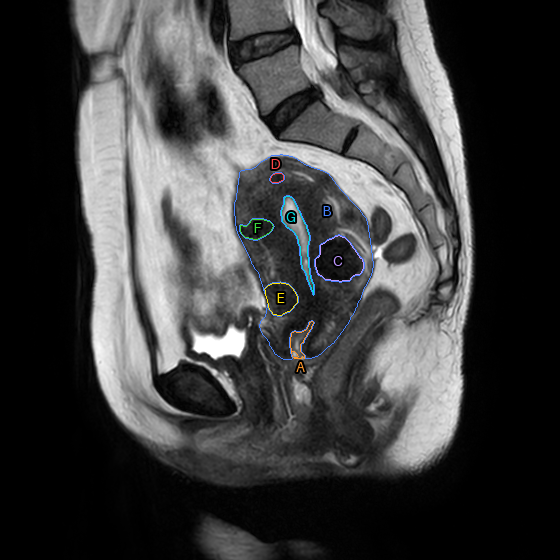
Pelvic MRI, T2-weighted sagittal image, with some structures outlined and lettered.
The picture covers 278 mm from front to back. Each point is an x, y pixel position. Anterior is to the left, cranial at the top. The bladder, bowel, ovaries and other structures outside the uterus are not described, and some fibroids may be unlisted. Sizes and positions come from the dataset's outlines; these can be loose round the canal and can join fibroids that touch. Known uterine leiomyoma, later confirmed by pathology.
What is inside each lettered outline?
A: endocervical canal
B: myometrium and cervical stroma
C: fibroid 1
D: fibroid 4
E: fibroid 2
F: fibroid 3
G: endometrium
This image runs along the endocervical canal and up the endometrial canal. Size of the uterus in this plane: 10.3 x 6.5 cm, fibroids included. Four fibroids are recorded on this image. Fibroid 1 at (338, 261): 2.5 x 2.3 cm, low in the posterior body, near the isthmus, T2 hypointense to the myometrium. Fibroid 2 at (281, 298): 1.8 x 1.7 cm, intramural, in the anterior isthmus, reaching the serosa. Fibroid 3 at (257, 228): 1.7 x 1.1 cm, intramural, in the anterior body just below the fundus, T2 hypointense to the myometrium. Fibroid 4 at (277, 177): 7 x 5 mm, intramural, in the fundus. A 4 mm nabothian cyst is seen.